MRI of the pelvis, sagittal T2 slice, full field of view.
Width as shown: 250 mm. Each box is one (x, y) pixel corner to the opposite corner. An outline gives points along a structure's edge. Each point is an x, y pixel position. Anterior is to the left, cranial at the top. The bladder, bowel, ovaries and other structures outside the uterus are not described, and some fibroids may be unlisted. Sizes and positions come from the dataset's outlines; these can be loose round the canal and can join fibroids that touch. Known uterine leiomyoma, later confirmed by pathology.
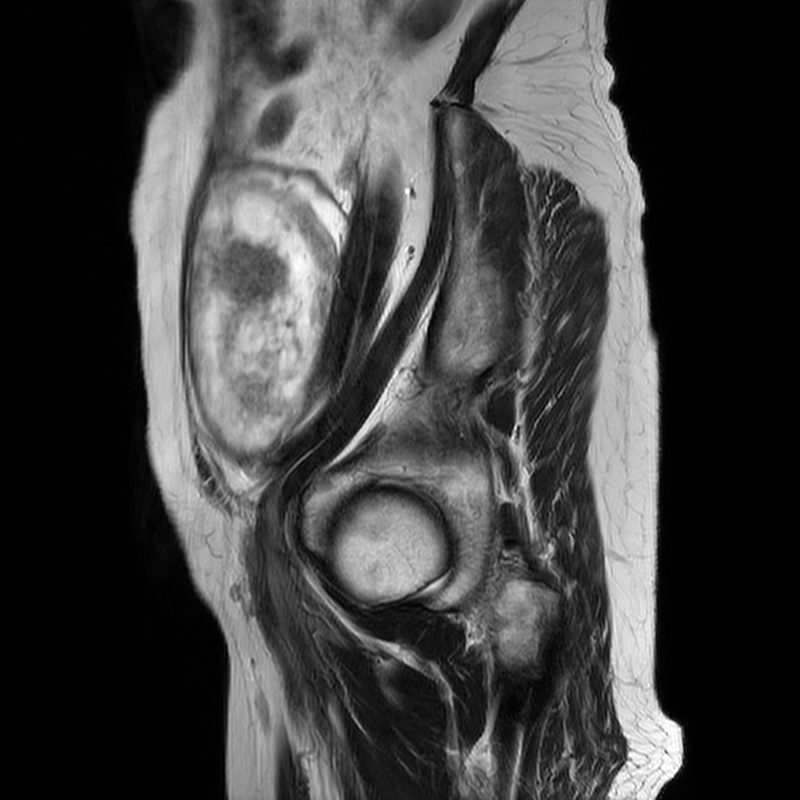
This image runs through a fibroid, away from the endometrium. There is a 95 x 45 mm fibroid. It is heterogeneous on T2, with areas of lower and higher signal.
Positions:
- Fibroid: outline 243,162 318,167 343,198 340,247 294,436 271,462 230,455 214,439 188,372 198,232 214,178